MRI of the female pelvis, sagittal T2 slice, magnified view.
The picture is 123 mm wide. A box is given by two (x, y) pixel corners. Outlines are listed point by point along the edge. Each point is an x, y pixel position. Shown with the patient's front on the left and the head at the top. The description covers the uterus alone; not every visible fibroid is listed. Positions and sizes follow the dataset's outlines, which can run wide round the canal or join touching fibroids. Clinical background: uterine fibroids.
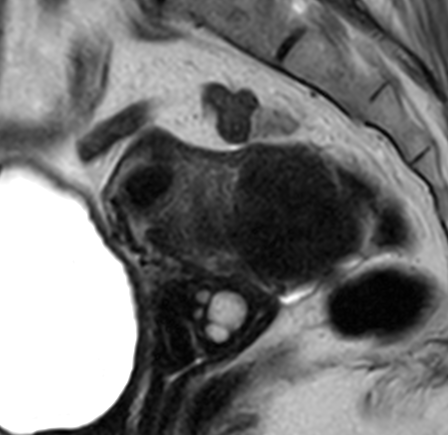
The slice passes through the endocervical canal, with the endometrium out of plane. Two leiomyomas are recorded on this image. Leiomyoma 1: 40 x 37 mm. Leiomyoma 2: 15 x 11 mm. Both are T2 hypointense to the myometrium. Leiomyoma 1 is larger on neighboring slices. At least four nabothian cysts are seen, the largest 12 mm.
[{"name": "uterus with any fibroids", "at": "outline (153, 134) (217, 153) (312, 148) (334, 164) (364, 222) (350, 263) (276, 292) (227, 352) (193, 355) (162, 371) (148, 353) (137, 271) (103, 206) (125, 150)"}, {"name": "endocervical canal", "at": "outline (188, 321) (191, 325) (191, 328) (195, 334) (195, 339) (204, 353) (200, 359) (197, 359) (195, 355) (195, 350) (191, 343) (191, 334) (186, 325)"}, {"name": "leiomyoma 1", "at": "outline (262, 153) (305, 153) (334, 170) (361, 229) (361, 242) (346, 263) (290, 280) (262, 280) (236, 251) (229, 226) (235, 184) (244, 162)"}, {"name": "leiomyoma 2", "at": "outline (146, 164) (168, 166) (172, 170) (172, 184) (153, 200) (139, 206) (128, 199) (125, 186) (130, 173)"}, {"name": "nabothian cyst 1", "at": "outline (220, 290) (235, 292) (245, 303) (245, 317) (235, 328) (215, 323) (208, 316) (209, 303)"}, {"name": "nabothian cyst 2", "at": "box (207, 326)-(228, 341)"}, {"name": "nabothian cyst 3", "at": "box (196, 290)-(208, 302)"}, {"name": "nabothian cyst 4", "at": "box (195, 308)-(203, 318)"}]